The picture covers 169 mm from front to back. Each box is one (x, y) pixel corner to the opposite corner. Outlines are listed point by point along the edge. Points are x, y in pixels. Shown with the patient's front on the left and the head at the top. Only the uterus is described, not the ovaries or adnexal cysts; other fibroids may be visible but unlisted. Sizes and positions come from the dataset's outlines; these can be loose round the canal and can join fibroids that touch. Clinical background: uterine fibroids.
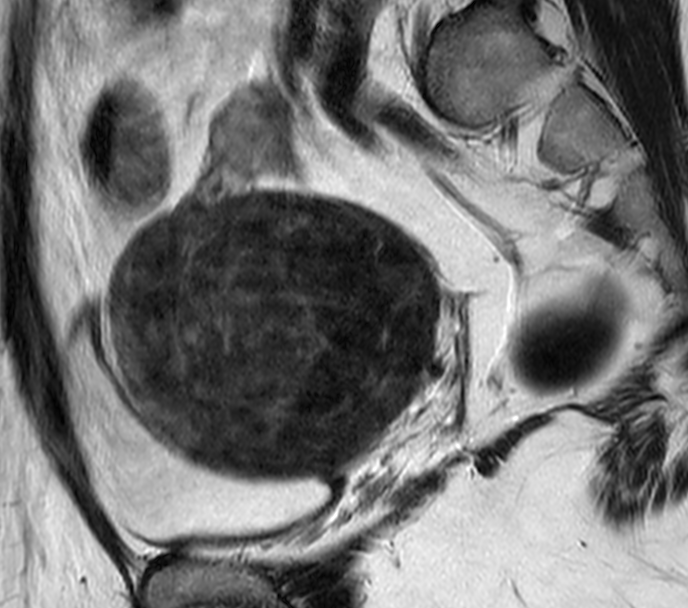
Pelvic MRI, T2-weighted sagittal image, cropped.
The slice passes through a fibroid, away from the endometrium. An 83 x 72 mm leiomyoma is seen. It is hypointense to the myometrium on T2.